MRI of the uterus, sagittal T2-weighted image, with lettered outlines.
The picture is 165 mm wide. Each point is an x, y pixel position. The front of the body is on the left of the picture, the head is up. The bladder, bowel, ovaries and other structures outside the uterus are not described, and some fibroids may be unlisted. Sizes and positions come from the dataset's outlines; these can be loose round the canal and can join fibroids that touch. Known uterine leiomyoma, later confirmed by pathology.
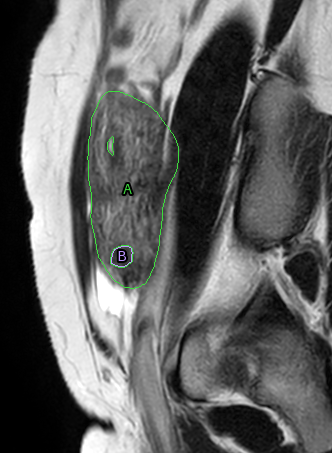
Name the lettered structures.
A: myometrium
B: fibroid
The slice passes through the myometrium, at the margin of the endometrial canal. There is a 13 x 10 mm fibroid at (122, 256). It is hypointense to the myometrium on T2.